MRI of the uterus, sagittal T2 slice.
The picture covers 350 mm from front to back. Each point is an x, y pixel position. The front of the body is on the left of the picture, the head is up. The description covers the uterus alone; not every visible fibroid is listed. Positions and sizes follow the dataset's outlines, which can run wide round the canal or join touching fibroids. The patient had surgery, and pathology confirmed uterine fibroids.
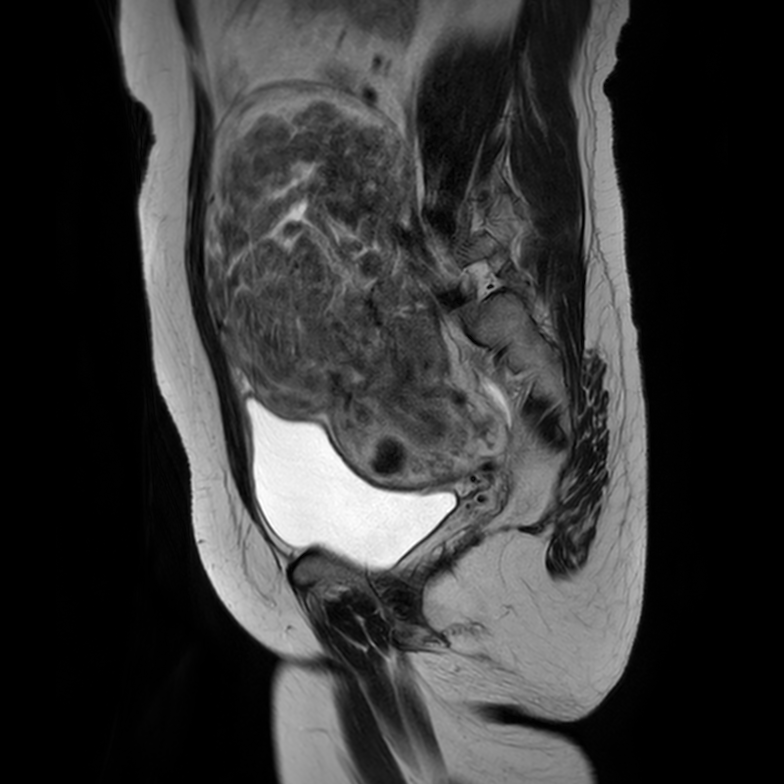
Findings: The slice passes through the myometrium, at the margin of the endometrial canal. At least two leiomyomas are seen. Leiomyoma 1: 155 x 124 mm, subserosal, off the fundus, heterogeneous T2 signal. Leiomyoma 2: 19 x 16 mm, intramural, in the anterior uterine body, T2 hypointense to the myometrium. Leiomyoma 1 is mostly exophytic.
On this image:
- Myometrium: (438, 443)
- Endometrium: (397, 408)
- Leiomyoma 1: (312, 280)
- Leiomyoma 2: (389, 456)
Impression: Uterine leiomyomas; the largest on this image measures 155 x 124 mm.